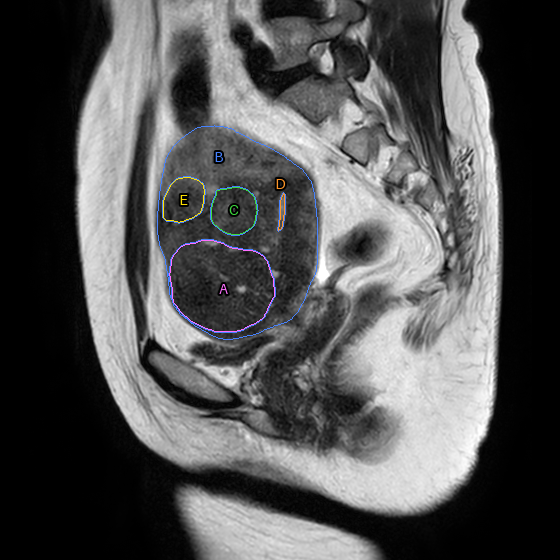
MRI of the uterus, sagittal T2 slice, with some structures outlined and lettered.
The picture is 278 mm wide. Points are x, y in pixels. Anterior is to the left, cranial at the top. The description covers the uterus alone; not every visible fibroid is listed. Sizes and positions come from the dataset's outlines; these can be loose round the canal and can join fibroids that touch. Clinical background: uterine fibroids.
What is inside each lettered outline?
A: fibroid 1
B: myometrium
C: fibroid 2
D: endometrium
E: fibroid 3
The plane lies through the body of the uterus and its endometrium. This slice shows at least three fibroids. Fibroid 1 at (224, 289): 5.5 x 4.7 cm, intramural/subserosal, in the anterior body. Fibroid 2 at (234, 210): 2.5 x 2.5 cm, intramural, high in the anterior body, near the fundus, T2 isointense to the myometrium. Fibroid 3 at (184, 200): 2.6 x 2.1 cm, intramural, T2 isointense to the myometrium.